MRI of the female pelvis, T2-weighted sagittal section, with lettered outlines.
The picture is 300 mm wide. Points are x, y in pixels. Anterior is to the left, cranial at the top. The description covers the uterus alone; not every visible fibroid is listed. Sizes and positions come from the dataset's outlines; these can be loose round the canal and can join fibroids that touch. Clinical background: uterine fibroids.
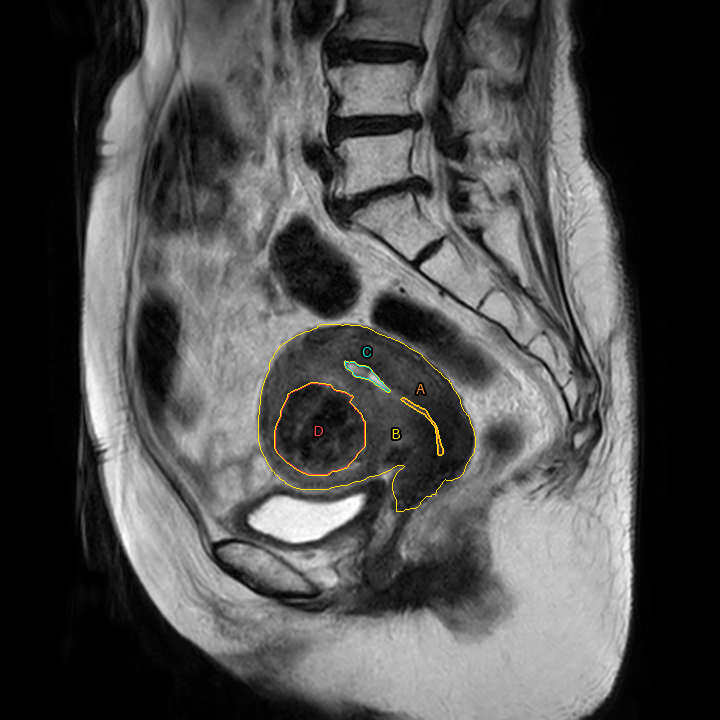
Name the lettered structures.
A: uterine canal
B: myometrium
C: uterine canal
D: leiomyoma
The plane lies through the uterine canal. A leiomyoma measures 39 x 39 mm. On T2 it is hypointense relative to the myometrium.